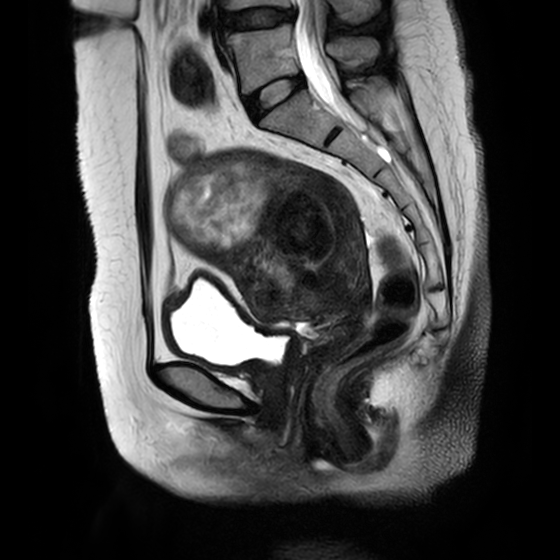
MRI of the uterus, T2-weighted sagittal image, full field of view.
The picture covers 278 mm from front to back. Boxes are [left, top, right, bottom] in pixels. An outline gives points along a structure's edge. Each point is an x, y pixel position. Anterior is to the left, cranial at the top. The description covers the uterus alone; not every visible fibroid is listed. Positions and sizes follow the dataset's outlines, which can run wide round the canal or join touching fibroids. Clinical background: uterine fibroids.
This image runs through the myometrium, with the endometrium out of plane. This slice shows at least four leiomyomas. Leiomyoma 1: 56 x 43 mm, intramural, reaching the serosa, intermediate T2 signal. Leiomyoma 2: 38 x 30 mm, T2 hypointense to the myometrium. Leiomyoma 3: 18 x 17 mm. Leiomyoma 4: 10 x 7 mm, intramural, T2 hypointense to the myometrium.
[{"name": "uterus", "at": "outline 246,148 313,168 351,197 362,225 368,275 366,311 357,322 262,322 248,309 238,286 220,268 196,256 171,229 164,200 176,171 196,158"}, {"name": "leiomyoma 1", "at": "outline 241,162 267,167 274,179 274,192 252,238 236,247 218,247 182,236 171,215 174,194 192,176 228,170"}, {"name": "leiomyoma 2", "at": "outline 296,190 311,194 328,216 333,245 316,262 284,254 277,250 273,241 273,213 280,201"}, {"name": "leiomyoma 3", "at": "outline 265,277 272,277 276,279 284,288 286,293 285,302 272,311 260,309 254,302 254,291 256,284"}, {"name": "leiomyoma 4", "at": "box [302, 271, 314, 289]"}]